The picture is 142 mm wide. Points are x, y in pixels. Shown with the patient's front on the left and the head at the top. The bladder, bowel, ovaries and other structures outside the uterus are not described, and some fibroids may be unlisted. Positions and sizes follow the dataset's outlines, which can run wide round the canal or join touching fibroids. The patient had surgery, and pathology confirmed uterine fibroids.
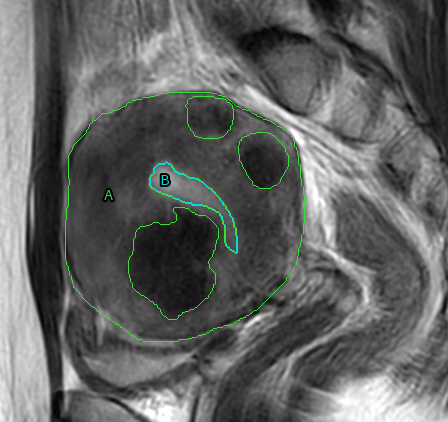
Pelvic MRI, sagittal T2 slice, with lettered outlines.
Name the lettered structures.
A: myometrium
B: endometrium
The slice passes through the body of the uterus and its endometrium. This slice shows at least three leiomyomas. Leiomyoma 1 at (168, 266): 3.6 x 2.8 cm, in the anterior uterine body, T2 hypointense to the myometrium. Leiomyoma 2 at (264, 158): 1.8 x 1.5 cm, intramural, in the posterior body, T2 hypointense to the myometrium. Leiomyoma 3 at (208, 117): 1.6 x 1.5 cm, intramural, in the posterior fundus.